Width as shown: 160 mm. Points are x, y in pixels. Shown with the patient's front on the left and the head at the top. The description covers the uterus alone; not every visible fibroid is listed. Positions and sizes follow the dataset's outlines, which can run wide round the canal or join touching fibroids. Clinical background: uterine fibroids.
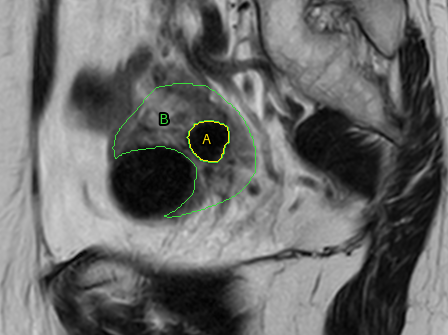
MRI of the uterus, T2-weighted sagittal image, with some structures outlined and lettered.
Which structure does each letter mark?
A: fibroid 2
B: myometrium
Level: through the lateral part of the uterus. This slice shows at least two fibroids. Fibroid 1 at (147, 184): 32 x 27 mm, intramural/subserosal. Fibroid 2 at (207, 139): 16 x 16 mm, intramural. Both are T2 hypointense to the myometrium. Fibroid 1 lies mostly within the myometrium and has a subserosal part.